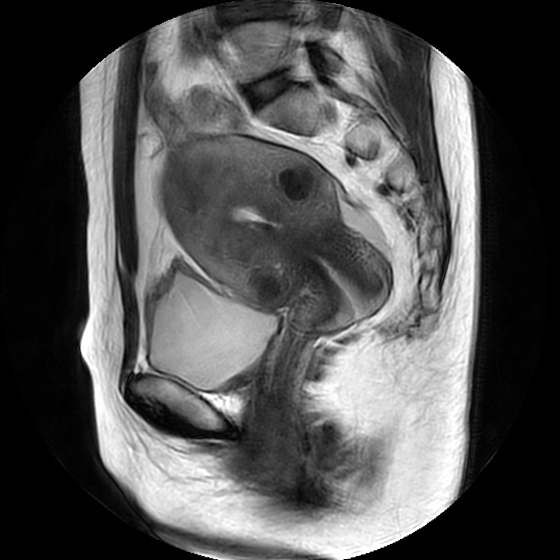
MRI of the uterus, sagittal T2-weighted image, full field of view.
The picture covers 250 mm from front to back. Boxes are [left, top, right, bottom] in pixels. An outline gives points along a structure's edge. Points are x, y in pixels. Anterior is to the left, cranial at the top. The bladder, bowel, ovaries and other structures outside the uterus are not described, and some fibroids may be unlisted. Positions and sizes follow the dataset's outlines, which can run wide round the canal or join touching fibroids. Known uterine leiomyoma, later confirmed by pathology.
The slice passes through the endometrial and endocervical canals. The uterus is anteverted. The uterus is 11.5 x 7.0 cm on this image, fibroids included. Two fibroids are recorded on this image. Fibroid 1 at (297, 182): 1.6 x 1.6 cm, intramural, in the posterior uterine body. Fibroid 2 at (270, 287): 1.1 x 1.0 cm, intramural, low in the anterior body, near the isthmus. Both are hypointense to the myometrium on T2.